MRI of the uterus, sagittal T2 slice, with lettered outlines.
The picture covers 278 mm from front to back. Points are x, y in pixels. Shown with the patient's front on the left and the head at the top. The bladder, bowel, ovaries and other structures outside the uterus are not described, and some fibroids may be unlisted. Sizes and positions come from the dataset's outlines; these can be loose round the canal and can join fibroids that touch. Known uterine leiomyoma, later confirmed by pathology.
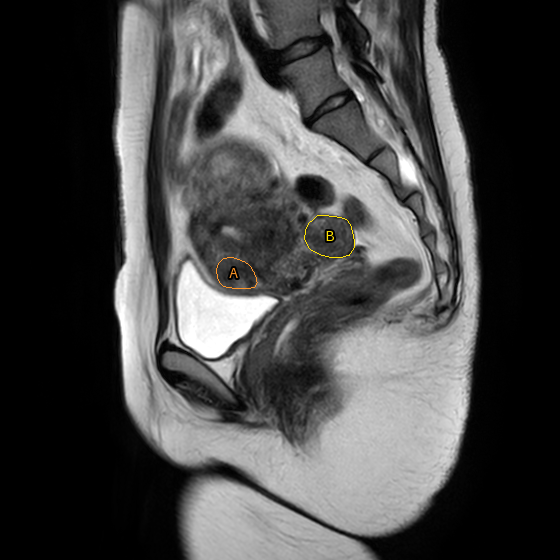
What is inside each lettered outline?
A: myoma 3
B: myoma 2
The plane lies through the endometrial canal. Three myomas are recorded on this image. Myoma 1 at (230, 176): 50 x 33 mm, in the posterior fundus, intermediate T2 signal. Myoma 2 at (330, 236): 26 x 22 mm, in the posterior isthmus, T2 isointense to the myometrium. Myoma 3 at (234, 273): 22 x 17 mm, intramural/subserosal, in the anterior uterine body, T2 isointense to the myometrium.